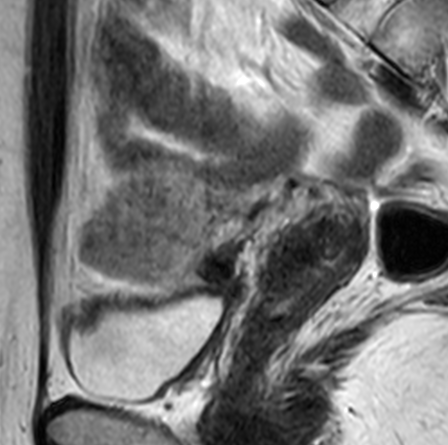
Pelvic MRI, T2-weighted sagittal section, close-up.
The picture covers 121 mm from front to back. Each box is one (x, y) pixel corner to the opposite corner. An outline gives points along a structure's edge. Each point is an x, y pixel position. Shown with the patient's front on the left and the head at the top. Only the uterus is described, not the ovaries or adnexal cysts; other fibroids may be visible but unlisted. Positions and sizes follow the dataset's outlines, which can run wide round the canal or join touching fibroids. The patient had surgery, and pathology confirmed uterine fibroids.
The plane lies through the lateral part of the uterus, away from the endometrium. A 12 x 9 mm intramural/subserosal leiomyoma is seen. On T2 it is hypointense relative to the myometrium.
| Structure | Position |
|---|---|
| whole uterus (part 1) | outline 162,177 225,189 249,209 250,231 220,279 198,270 137,281 85,261 83,229 101,202 130,182 |
| whole uterus (part 2) | outline 317,211 344,211 353,218 355,225 311,283 284,297 277,297 265,279 270,249 299,218 |
| leiomyoma | box (198, 241) to (233, 281) |